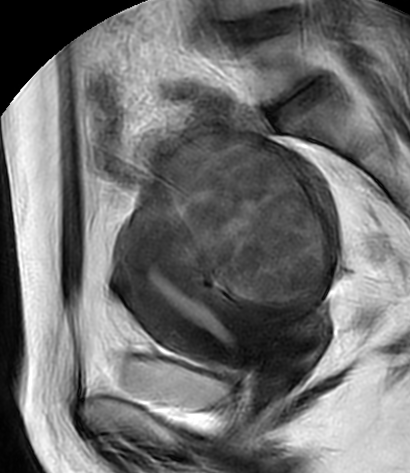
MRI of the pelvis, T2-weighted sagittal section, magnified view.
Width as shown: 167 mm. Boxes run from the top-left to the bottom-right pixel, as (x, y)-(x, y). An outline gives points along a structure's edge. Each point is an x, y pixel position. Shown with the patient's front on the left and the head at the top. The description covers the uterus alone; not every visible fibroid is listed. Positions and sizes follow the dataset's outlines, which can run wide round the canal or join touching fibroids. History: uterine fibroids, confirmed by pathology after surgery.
The plane lies through the body of the uterus and its endometrium. Two myomas are recorded on this image. Myoma 1 at (260, 239): 81 x 54 mm, intramural, in the posterior uterine body. Myoma 2 at (120, 286): 9 x 9 mm, intramural/subserosal, at the anterior fundus, T2 hypointense to the myometrium. The endometrium is about 7 mm thick on this image.